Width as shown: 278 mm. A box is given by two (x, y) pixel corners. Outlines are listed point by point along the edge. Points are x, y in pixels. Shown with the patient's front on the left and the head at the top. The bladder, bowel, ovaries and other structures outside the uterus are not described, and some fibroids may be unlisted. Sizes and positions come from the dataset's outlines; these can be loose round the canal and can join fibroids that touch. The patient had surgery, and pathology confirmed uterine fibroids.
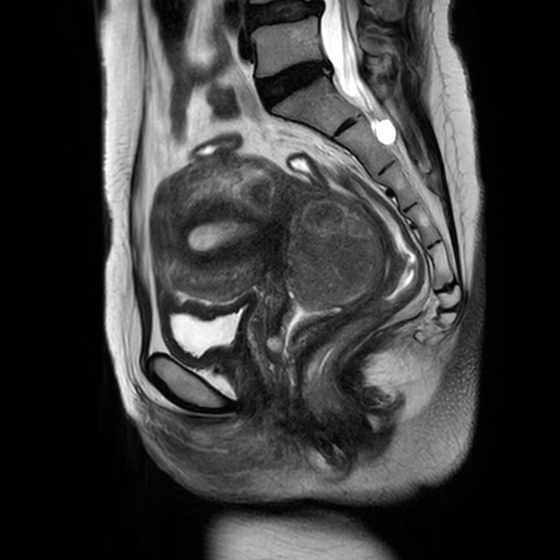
MRI of the female pelvis, T2-weighted sagittal image, full field of view.
Level: along the endocervical canal and up the endometrial canal. Anteverted uterus. The uterus is 12.4 x 9.6 cm on this image, fibroids included. At least two fibroids are seen. Fibroid 1 at (333, 256): 5.6 x 4.9 cm, transmural (submucosal/subserosal), in the posterior body. Fibroid 2 at (260, 194): 1.2 x 1.2 cm, in the posterior uterine body. An 8 mm nabothian cyst is seen.